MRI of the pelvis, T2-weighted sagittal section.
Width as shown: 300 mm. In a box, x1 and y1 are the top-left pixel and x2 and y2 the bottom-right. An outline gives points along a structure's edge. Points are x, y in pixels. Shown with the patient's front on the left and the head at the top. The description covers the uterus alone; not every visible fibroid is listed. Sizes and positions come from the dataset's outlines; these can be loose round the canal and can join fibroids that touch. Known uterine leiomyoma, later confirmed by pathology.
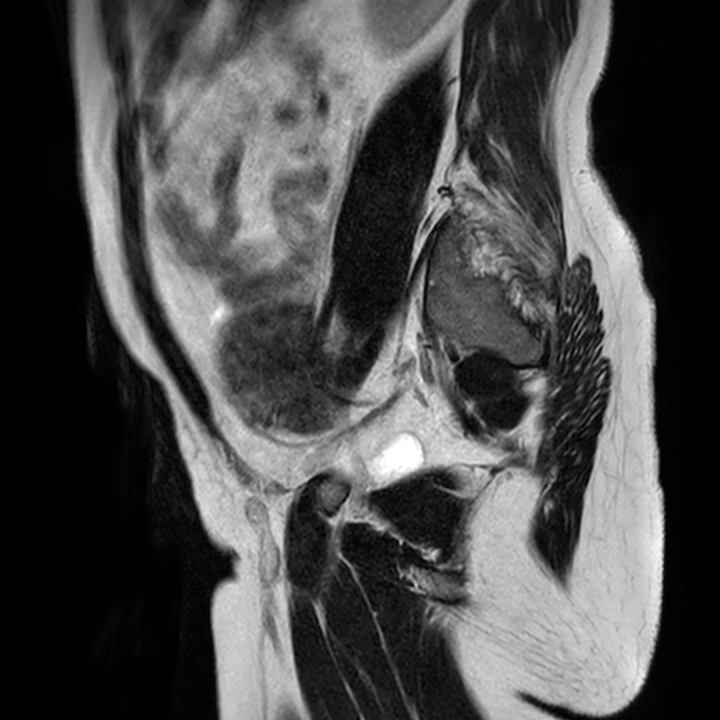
The slice passes through the lateral part of the uterus.
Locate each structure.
The whole uterus occupies outline 306,303 315,308 311,325 331,374 339,415 329,431 300,436 244,419 231,407 224,392 222,348 233,321 264,308.